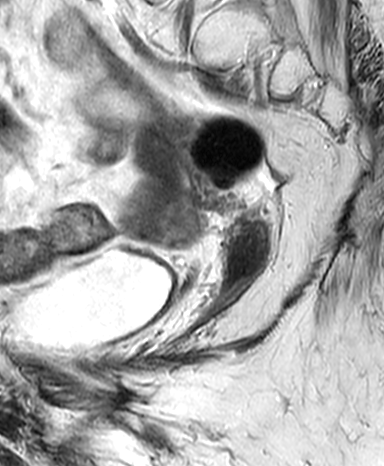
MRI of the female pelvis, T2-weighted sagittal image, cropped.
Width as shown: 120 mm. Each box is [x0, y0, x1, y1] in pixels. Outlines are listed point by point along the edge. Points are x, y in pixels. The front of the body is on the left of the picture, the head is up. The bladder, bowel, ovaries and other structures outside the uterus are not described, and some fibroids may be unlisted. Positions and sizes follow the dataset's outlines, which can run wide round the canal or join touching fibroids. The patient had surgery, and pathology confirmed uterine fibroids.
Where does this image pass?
Level: through the lateral part of the uterus, away from the endometrium.
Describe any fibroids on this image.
There is a 22 x 22 mm intramural/subserosal myoma at (225, 148). It bulges the serosal contour. On T2 it is hypointense relative to the myometrium.
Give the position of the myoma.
Box [193, 118, 261, 186].